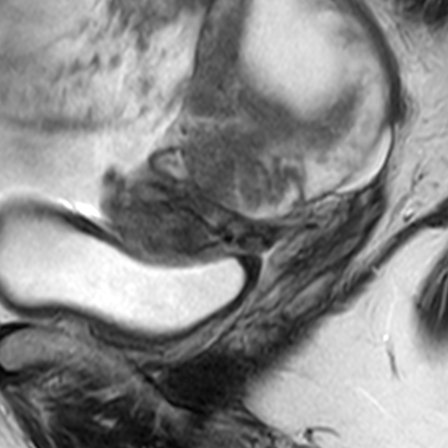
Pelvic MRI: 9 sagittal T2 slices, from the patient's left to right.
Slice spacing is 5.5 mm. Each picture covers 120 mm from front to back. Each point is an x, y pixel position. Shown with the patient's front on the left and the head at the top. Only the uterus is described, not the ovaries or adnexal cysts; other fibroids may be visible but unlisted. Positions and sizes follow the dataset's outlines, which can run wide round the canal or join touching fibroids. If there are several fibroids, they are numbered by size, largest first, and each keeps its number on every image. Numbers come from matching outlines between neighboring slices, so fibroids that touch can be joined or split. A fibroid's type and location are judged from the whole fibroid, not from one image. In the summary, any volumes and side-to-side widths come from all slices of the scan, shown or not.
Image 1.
The plane lies through the left lateral part of the uterus, away from the endometrium.
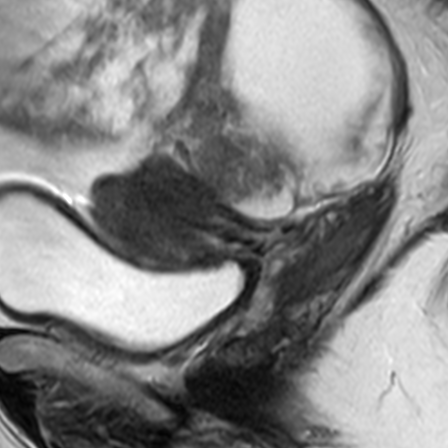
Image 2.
The slice passes through the left lateral part of the uterus, away from the endometrium.
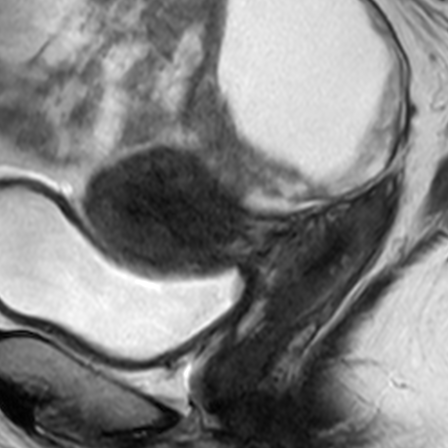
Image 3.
The slice passes through the left lateral part of the uterus, away from the endometrium.
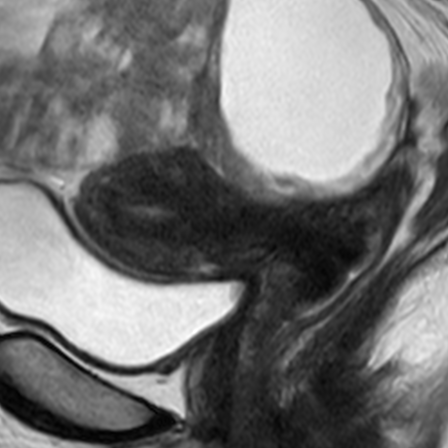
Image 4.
The plane lies through the myometrium, at the margin of the endometrial canal.
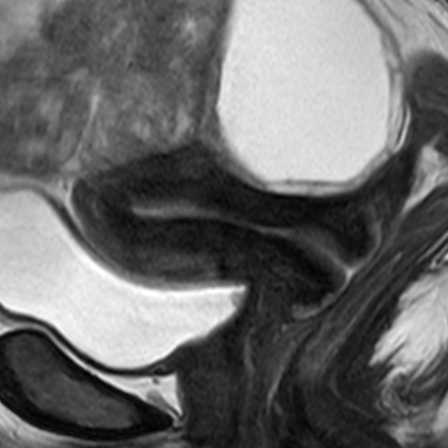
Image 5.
This image runs through the endometrial and endocervical canals. Endometrial thickness is about 5 mm here.
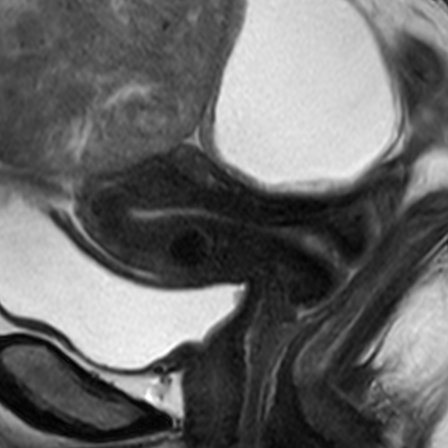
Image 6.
This image runs through the endometrial and endocervical canals. A fibroid in the anterior body at (190, 246) measures 11 x 10 mm. It is hypointense to the myometrium on T2.
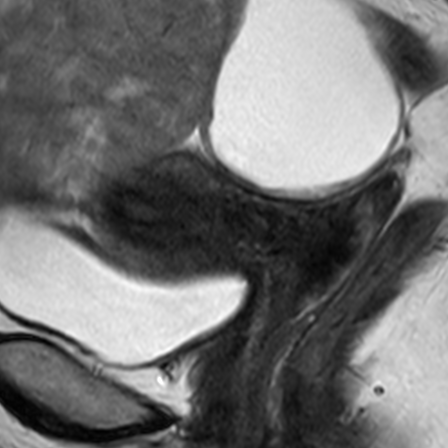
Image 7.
The slice passes through the myometrium, at the margin of the endometrial canal.
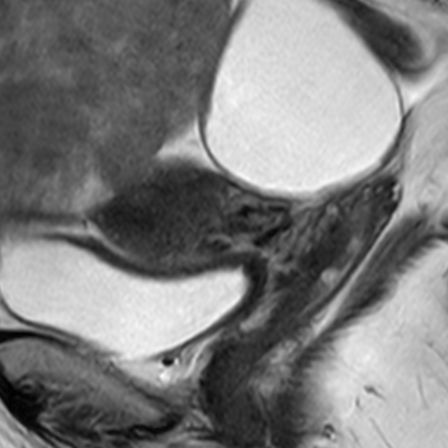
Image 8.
The plane lies through the right lateral part of the uterus.
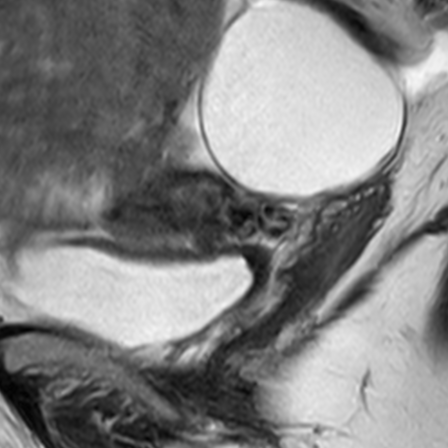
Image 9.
This image runs through the right lateral part of the uterus, away from the endometrium.
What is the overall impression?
- The uterus is anteverted.
- Uterine size with any fibroids: about 82 x 39 x 50 mm, 60 mL.
- A single fibroid is recorded.
- The fibroid (image 6): 11 x 10 mm, in the anterior body, T2 hypointense to the myometrium.
- The diagnosis of leiomyoma was confirmed by pathology.